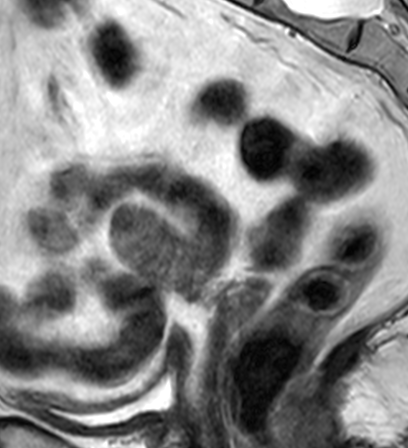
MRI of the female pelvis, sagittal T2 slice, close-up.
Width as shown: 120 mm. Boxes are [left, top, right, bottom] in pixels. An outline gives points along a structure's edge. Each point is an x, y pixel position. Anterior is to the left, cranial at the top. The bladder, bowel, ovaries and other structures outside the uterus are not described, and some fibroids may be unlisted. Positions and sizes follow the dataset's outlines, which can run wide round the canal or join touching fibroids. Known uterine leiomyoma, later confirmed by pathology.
This image runs through the lateral part of the uterus.
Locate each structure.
Uterus with any fibroids: box [109, 206, 203, 291].